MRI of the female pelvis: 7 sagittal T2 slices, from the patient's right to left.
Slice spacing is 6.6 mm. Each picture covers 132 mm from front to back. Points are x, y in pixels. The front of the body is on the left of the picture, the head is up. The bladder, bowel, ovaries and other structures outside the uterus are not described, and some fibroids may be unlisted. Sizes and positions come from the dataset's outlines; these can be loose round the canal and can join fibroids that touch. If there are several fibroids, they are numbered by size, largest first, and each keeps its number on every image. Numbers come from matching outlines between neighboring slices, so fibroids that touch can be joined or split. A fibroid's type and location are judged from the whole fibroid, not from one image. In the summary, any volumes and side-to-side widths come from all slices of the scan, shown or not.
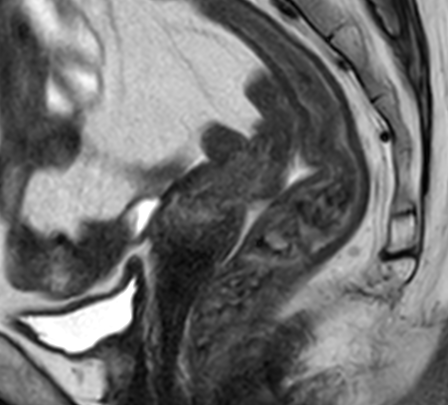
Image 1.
The slice passes through the myometrium, with the endometrium out of plane.
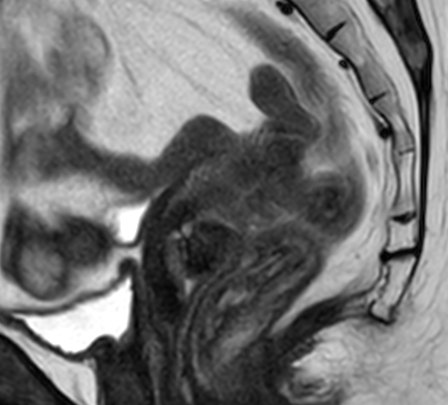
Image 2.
This image runs through the endocervical canal, with the endometrium out of plane. At least two nabothian cysts are seen, the largest 5 mm.
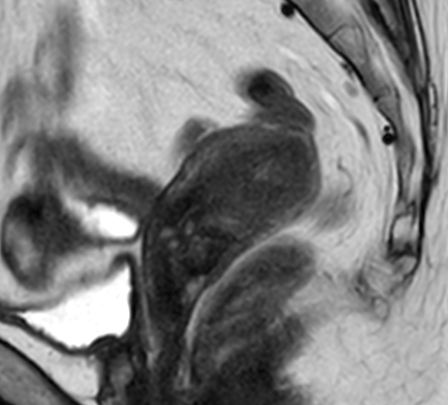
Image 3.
This image runs through the myometrium, at the margin of the endometrial canal. There are nabothian cysts, up to 4 mm.
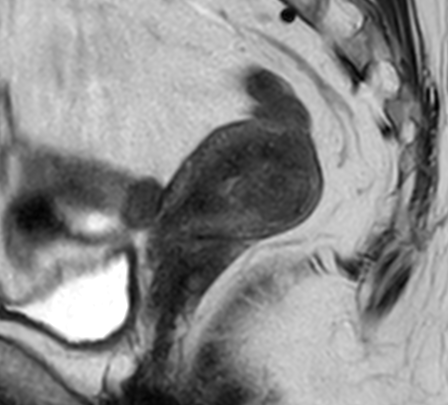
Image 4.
This image runs through the myometrium, at the margin of the endometrial canal. This slice shows at least two fibroids. Fibroid 1 at (275, 183): 6 x 6 mm, intramural. Fibroid 2 at (267, 151): 5 x 4 mm, intramural.
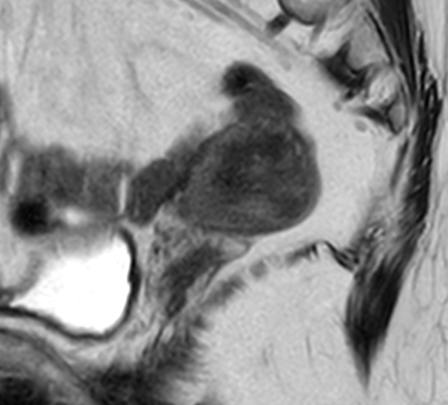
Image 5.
The slice passes through the left lateral part of the uterus.
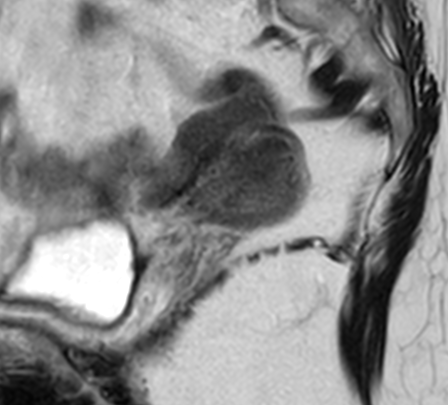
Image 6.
The plane lies through the left lateral part of the uterus.
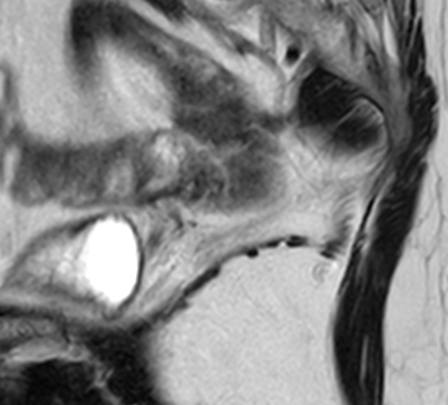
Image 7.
The slice passes through the left lateral part of the uterus.
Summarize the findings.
- The uterus is retroverted.
- There are at least two fibroids.
- Fibroid 1, the largest (image 4): 6 x 6 mm, intramural.
- Fibroid 2 (image 4): 5 x 4 mm, intramural.
- Nabothian cysts are present, up to 5 mm.
- The diagnosis of leiomyoma was confirmed by pathology.